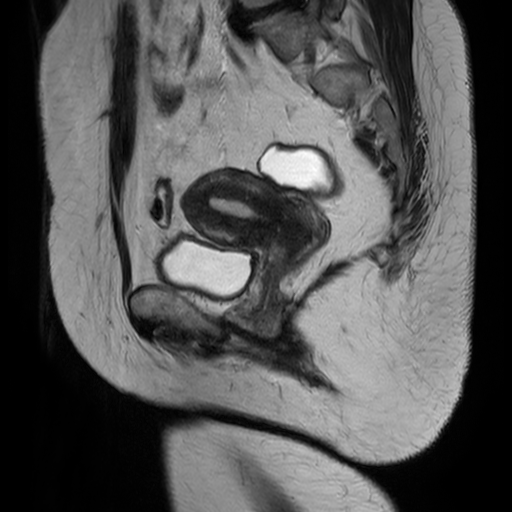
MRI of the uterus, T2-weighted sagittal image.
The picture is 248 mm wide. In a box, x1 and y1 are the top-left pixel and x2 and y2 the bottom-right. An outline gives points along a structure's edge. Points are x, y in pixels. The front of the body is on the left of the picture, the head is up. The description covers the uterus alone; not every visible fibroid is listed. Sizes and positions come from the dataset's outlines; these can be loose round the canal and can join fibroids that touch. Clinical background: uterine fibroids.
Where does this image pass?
The slice passes through the endometrial canal.
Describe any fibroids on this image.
A 1.4 x 1.2 cm fibroid is seen at the fundus at (193, 203).
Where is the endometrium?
Box x1=209 y1=197 x2=256 y2=216.
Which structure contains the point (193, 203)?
Fibroid.